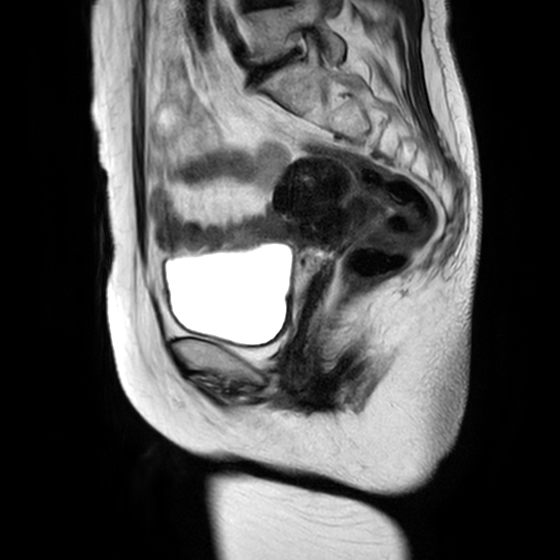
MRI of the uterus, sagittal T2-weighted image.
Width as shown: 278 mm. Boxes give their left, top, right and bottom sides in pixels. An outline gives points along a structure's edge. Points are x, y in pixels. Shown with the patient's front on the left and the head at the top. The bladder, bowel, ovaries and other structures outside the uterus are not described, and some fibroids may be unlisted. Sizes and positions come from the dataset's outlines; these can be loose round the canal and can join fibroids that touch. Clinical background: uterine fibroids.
Findings: The plane lies through the lateral part of the uterus. A 4.9 x 4.0 cm fibroid is seen. On T2 it is hypointense relative to the myometrium.
On this image:
- Uterus with any fibroids: outline (300, 158) (347, 166) (385, 204) (383, 217) (335, 256) (329, 248) (299, 235) (295, 223) (276, 210) (283, 171)
- Fibroid: outline (300, 158) (340, 164) (349, 179) (339, 203) (346, 209) (355, 197) (364, 201) (364, 224) (333, 248) (323, 248) (302, 237) (295, 223) (276, 210) (277, 187) (283, 171)
Impression: Uterine fibroid, 4.9 x 4.0 cm in this plane.